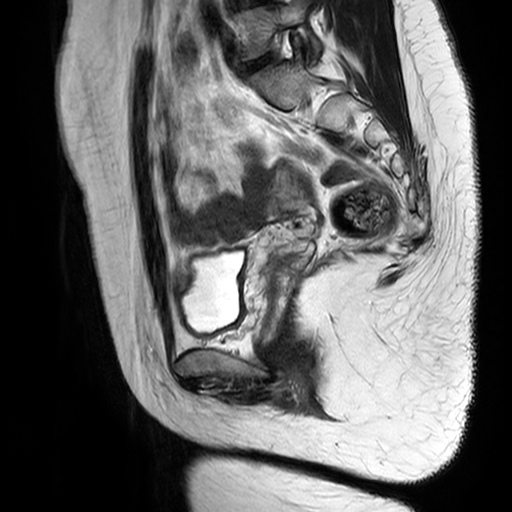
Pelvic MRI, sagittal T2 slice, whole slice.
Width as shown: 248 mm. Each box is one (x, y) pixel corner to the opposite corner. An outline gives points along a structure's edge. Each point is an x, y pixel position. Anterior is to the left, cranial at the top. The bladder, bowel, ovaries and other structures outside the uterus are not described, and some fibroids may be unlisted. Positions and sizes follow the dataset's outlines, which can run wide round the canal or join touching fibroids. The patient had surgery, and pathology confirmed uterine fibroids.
Level: through the lateral part of the uterus, away from the endometrium.
The uterus with any fibroids is seen at box (271, 157) to (318, 217).